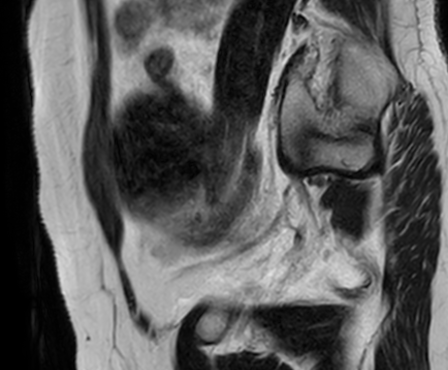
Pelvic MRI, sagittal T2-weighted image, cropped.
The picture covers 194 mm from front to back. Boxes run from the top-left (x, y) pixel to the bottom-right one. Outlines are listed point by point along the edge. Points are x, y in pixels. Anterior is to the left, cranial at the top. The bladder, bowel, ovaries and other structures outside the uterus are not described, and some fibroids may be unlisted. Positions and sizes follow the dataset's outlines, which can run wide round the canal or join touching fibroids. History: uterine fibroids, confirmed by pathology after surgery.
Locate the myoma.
Box (113, 91) to (211, 218).
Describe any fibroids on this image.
A myoma measures 5.6 x 4.2 cm. It is larger on neighboring slices. It is hypointense to the myometrium on T2.
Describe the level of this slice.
The slice passes through fibroid tissue at the edge of the uterus.